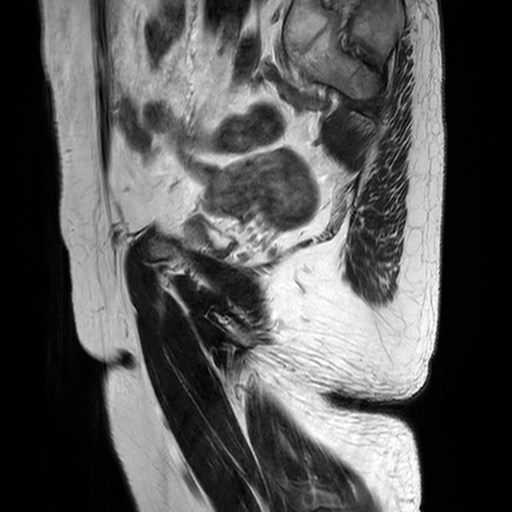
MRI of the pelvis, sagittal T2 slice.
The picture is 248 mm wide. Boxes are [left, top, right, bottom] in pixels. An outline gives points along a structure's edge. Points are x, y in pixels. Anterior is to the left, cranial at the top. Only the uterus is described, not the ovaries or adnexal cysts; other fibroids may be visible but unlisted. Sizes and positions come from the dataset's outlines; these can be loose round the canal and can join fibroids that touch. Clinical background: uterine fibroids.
Findings: Level: through fibroid tissue at the edge of the uterus. A 58 x 41 mm leiomyoma is seen.
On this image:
- Leiomyoma: outline 284,147 307,161 317,183 318,207 307,224 278,230 257,209 243,216 216,216 202,210 209,183 223,167
Impression: Uterine leiomyoma, 58 x 41 mm in this plane.